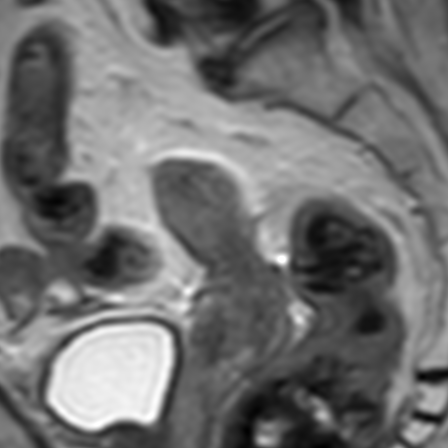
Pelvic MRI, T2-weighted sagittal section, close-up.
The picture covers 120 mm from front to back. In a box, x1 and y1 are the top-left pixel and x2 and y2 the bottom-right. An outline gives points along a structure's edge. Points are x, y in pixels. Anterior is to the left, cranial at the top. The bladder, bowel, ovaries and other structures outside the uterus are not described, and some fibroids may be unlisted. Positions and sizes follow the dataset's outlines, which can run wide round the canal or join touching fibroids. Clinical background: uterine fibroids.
Level: through the myometrium, with the endometrium out of plane.
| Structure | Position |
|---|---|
| whole uterus | outline 164,159 218,161 235,178 254,240 280,274 285,311 268,347 212,353 192,344 195,294 209,268 156,204 150,178 |